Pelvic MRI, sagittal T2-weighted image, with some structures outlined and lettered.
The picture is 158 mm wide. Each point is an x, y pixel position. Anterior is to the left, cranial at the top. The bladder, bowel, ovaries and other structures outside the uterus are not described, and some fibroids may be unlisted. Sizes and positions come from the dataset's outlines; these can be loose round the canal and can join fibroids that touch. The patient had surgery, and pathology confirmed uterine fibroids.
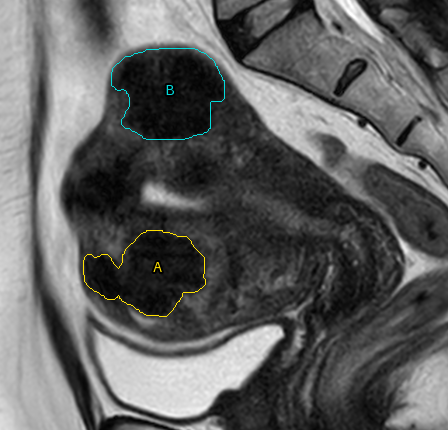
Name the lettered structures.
A: leiomyoma 2
B: leiomyoma 1
Level: through the endometrial canal. Four leiomyomas are recorded on this image. Leiomyoma 1 at (170, 90): 4.1 x 3.5 cm, intramural/subserosal, in the posterior fundus. Leiomyoma 2 at (159, 267): 4.5 x 3.1 cm, intramural, high in the anterior body, near the fundus, reaching the serosa. Leiomyoma 3 at (98, 190): 3.0 x 2.1 cm, at the fundus. Leiomyoma 4 at (194, 169): 1.9 x 1.5 cm, in the posterior body. All are T2 hypointense to the myometrium. The endometrium is about 7 mm thick on this image. At least two nabothian cysts are seen, the largest 2 mm.